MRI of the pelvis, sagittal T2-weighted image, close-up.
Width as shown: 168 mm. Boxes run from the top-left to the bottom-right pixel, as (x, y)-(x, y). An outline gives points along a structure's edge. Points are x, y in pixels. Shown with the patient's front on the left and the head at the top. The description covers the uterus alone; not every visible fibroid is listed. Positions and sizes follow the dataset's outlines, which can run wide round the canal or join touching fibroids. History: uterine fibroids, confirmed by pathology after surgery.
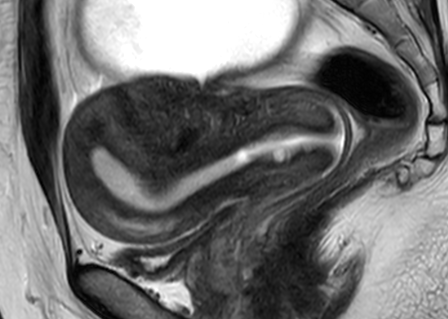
Level: through the endometrial and endocervical canals. Anteverted uterus. The uterus is 10.4 x 6.2 cm on this image, leiomyomas included. At least two leiomyomas are seen. Leiomyoma 1: 3.9 x 3.3 cm, in the posterior body. Leiomyoma 2: 1.2 x 0.7 cm, in the posterior fundus, T2 hypointense to the myometrium. A 6 mm nabothian cyst is seen.
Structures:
- Uterus: box (63, 75)-(336, 242)
- Endometrial and endocervical canal: outline (279, 127) (333, 132) (336, 151) (301, 147) (285, 159) (278, 147) (274, 159) (257, 158) (165, 209) (141, 208) (118, 196) (92, 160) (93, 149) (105, 149) (141, 178) (150, 195) (165, 198) (185, 176)
- Leiomyoma 1: box (120, 95)-(211, 196)
- Leiomyoma 2: box (84, 111)-(102, 141)
- Nabothian cyst: box (272, 148)-(284, 162)